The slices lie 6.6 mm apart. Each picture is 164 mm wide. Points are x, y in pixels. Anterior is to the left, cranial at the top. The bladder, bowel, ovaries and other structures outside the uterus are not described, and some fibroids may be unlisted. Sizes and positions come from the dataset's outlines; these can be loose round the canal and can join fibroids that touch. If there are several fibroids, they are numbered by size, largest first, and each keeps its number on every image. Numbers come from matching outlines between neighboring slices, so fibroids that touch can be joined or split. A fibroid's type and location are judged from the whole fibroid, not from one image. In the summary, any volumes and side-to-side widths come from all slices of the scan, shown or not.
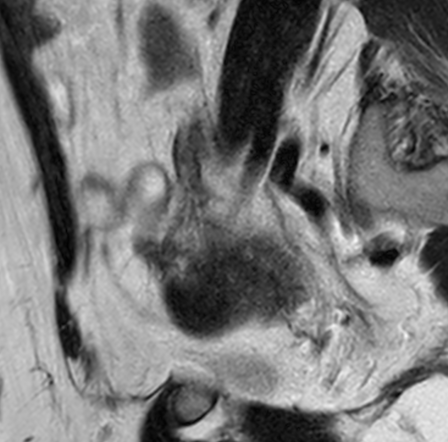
MRI of the pelvis: 13 sagittal T2 slices, from the patient's left to right.
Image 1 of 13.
This image runs through the left lateral part of the uterus. At least one myoma is seen. Myoma 2 at (197, 300): 28 x 26 mm, intramural/subserosal.
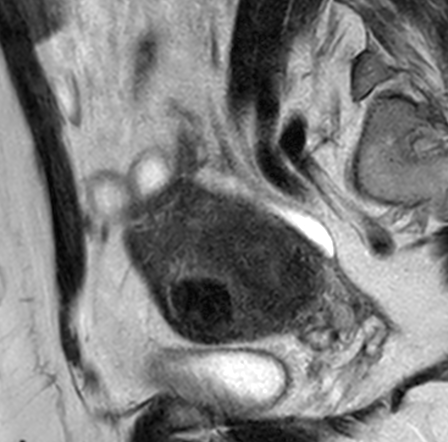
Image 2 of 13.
Level: through the left lateral part of the uterus, away from the endometrium. One myoma is recorded on this image. Myoma 2 at (205, 303): 27 x 21 mm, intramural/subserosal.
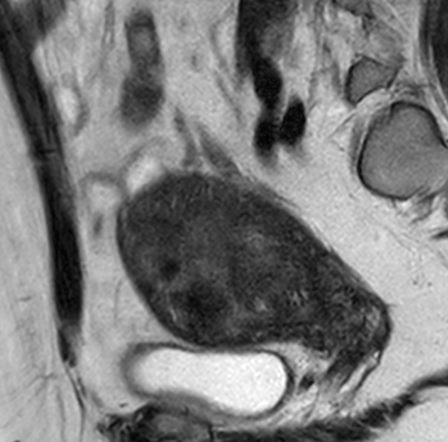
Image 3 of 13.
Level: through the myometrium beside the endometrial canal. This slice shows at least two myomas. Myoma 1 at (266, 276): 53 x 32 mm, heterogeneous T2 signal. Myoma 3 at (162, 265): 16 x 11 mm, intramural, T2 isointense to the myometrium.
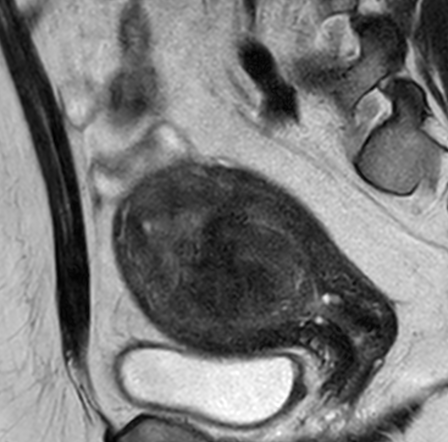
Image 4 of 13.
This image runs through the endocervical canal and the edge of the endometrial canal. One myoma is recorded on this image. Myoma 1 at (237, 273): 67 x 42 mm, heterogeneous T2 signal.
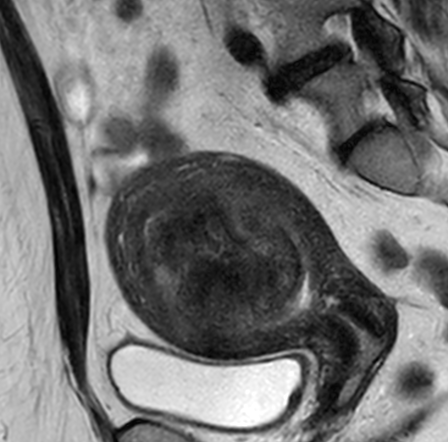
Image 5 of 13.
The plane lies along the endocervical canal and up the endometrial canal. One myoma is recorded on this image. Myoma 1 at (226, 262): 60 x 51 mm, heterogeneous T2 signal.
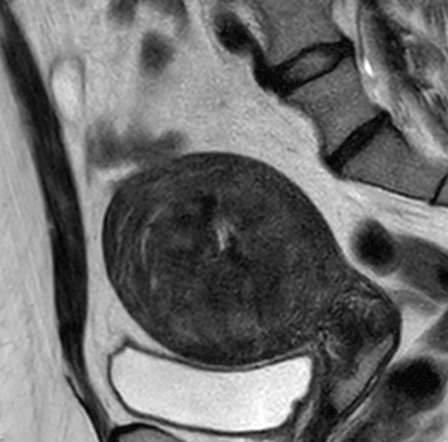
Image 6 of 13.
This image runs through the body of the uterus and its endometrium. At least one myoma is seen. Myoma 1 at (230, 267): 66 x 59 mm.
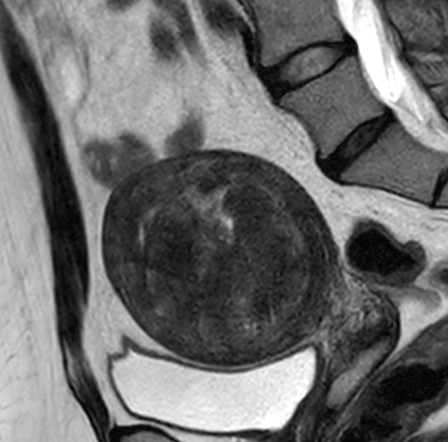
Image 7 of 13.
This image runs through the myometrium, at the margin of the endometrial canal. At least one myoma is seen. Myoma 1 at (223, 266): 64 x 61 mm, heterogeneous T2 signal.
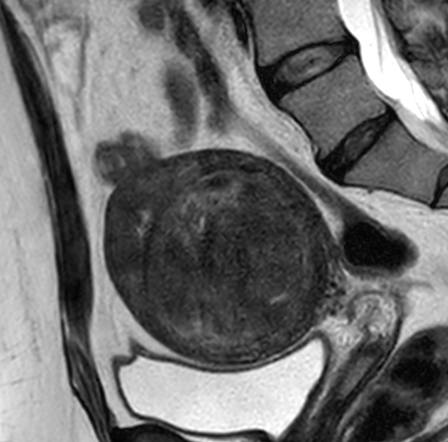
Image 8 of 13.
This image runs through the right lateral part of the uterus, away from the endometrium. One myoma is recorded on this image. Myoma 1 at (231, 262): 66 x 63 mm, heterogeneous T2 signal.
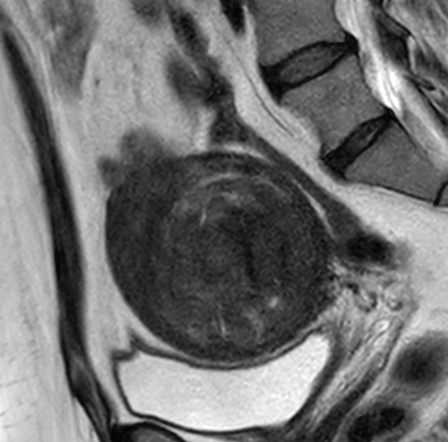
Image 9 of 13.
The plane lies through the right lateral part of the uterus, away from the endometrium. At least one myoma is seen. Myoma 1 at (231, 264): 64 x 61 mm, heterogeneous T2 signal.
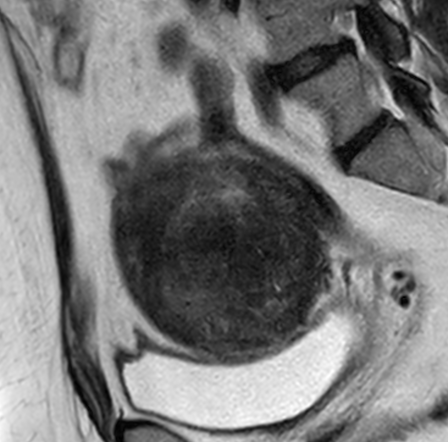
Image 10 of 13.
Level: through the right lateral part of the uterus. One myoma is recorded on this image. Myoma 1 at (236, 262): 59 x 58 mm, heterogeneous T2 signal.
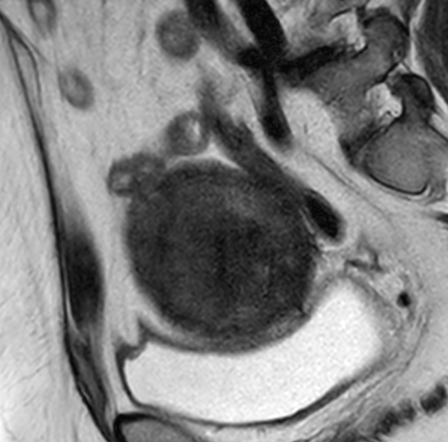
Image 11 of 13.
The slice passes through the right lateral part of the uterus, away from the endometrium. At least one myoma is seen. Myoma 1 at (234, 254): 56 x 51 mm.
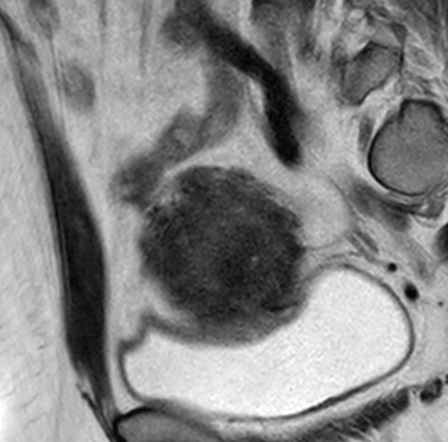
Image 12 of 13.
The slice passes through the right lateral part of the uterus. One myoma is recorded on this image. Myoma 1 at (232, 252): 38 x 34 mm.
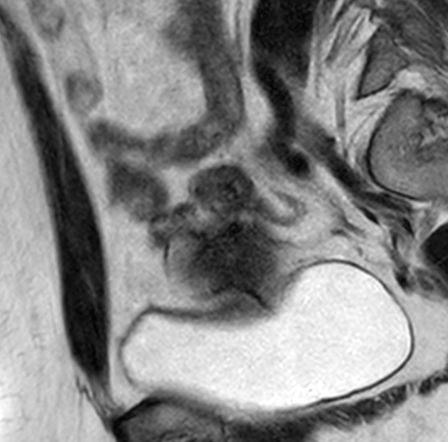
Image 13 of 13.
Level: through the right lateral part of the uterus, away from the endometrium.
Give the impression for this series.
- With any fibroids the uterus measures about 111 x 74 x 86 mm (two sagittal diameters x width) and 350 mL.
- There are at least three myomas.
- Myoma 1, the largest (image 8): 66 x 63 x 66 mm, heterogeneous T2 signal.
- Myoma 2 (image 1): 28 x 26 mm, intramural/subserosal.
- Myoma 3 (image 3): 16 x 11 mm, intramural, T2 isointense to the myometrium.
- Total myoma volume is about 156 mL.
- The diagnosis of leiomyoma was confirmed by pathology.